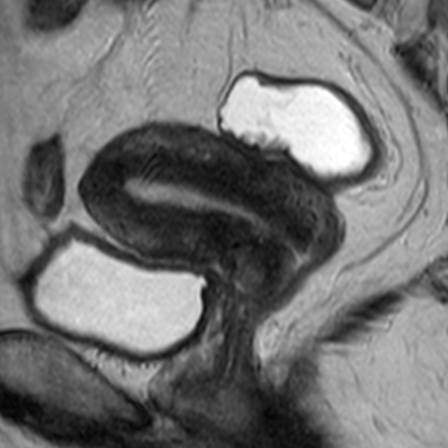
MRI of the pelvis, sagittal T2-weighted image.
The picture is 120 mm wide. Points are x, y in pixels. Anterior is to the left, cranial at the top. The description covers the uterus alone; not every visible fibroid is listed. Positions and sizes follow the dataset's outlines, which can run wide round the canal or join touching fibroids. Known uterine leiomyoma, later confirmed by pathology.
Level: through the endometrial and endocervical canals. The uterus lies anteverted. A 13 x 11 mm leiomyoma is seen in the fundus at (102, 181). It is T2 hypointense to the myometrium.